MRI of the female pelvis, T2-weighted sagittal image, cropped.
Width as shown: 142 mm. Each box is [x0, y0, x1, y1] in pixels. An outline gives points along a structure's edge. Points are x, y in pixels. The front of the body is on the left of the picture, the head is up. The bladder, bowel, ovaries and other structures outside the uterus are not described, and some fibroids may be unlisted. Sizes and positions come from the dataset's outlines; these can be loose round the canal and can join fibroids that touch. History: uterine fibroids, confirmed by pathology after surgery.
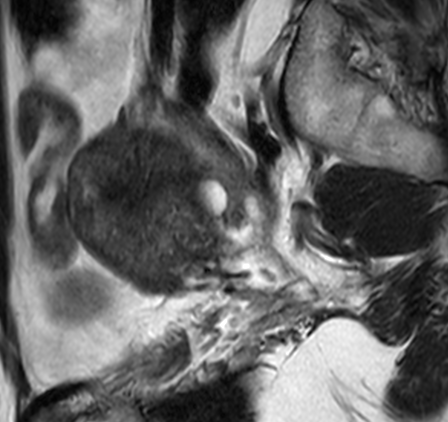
Level: through the lateral part of the uterus, away from the endometrium.
The whole uterus is seen at outline 114,130 147,132 182,149 193,164 193,204 212,222 216,242 170,280 140,279 112,265 69,213 72,164.